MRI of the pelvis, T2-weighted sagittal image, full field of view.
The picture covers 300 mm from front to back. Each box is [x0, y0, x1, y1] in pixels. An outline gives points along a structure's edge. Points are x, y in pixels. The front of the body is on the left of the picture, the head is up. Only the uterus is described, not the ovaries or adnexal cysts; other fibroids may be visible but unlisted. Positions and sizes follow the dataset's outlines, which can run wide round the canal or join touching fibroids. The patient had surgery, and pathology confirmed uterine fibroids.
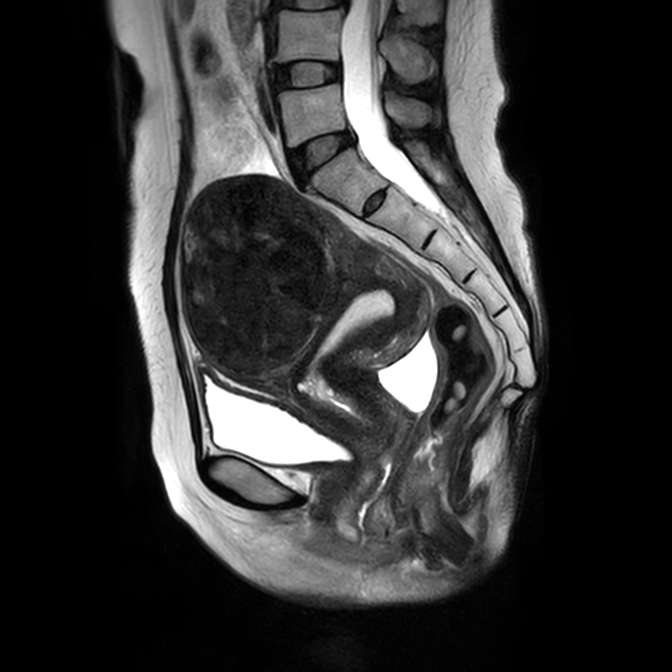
The slice passes through the endometrial canal. An 89 x 70 mm intramural/subserosal leiomyoma is seen. On T2 it is hypointense relative to the myometrium. Endometrial thickness is about 12 mm here. At least two nabothian cysts are seen, the largest 4 mm.
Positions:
- Whole uterus: box [180, 175, 429, 460]
- Endometrial and endocervical canal: outline 378,289 383,290 393,300 393,312 345,336 331,352 317,361 317,370 330,387 326,392 332,396 333,392 341,397 351,411 362,418 359,418 330,401 303,392 299,383 307,373 309,361 352,300 361,293
- Leiomyoma: box [183, 175, 336, 374]
- Nabothian cyst 1: box [296, 383, 301, 391]
- Nabothian cyst 2: box [327, 389, 332, 395]